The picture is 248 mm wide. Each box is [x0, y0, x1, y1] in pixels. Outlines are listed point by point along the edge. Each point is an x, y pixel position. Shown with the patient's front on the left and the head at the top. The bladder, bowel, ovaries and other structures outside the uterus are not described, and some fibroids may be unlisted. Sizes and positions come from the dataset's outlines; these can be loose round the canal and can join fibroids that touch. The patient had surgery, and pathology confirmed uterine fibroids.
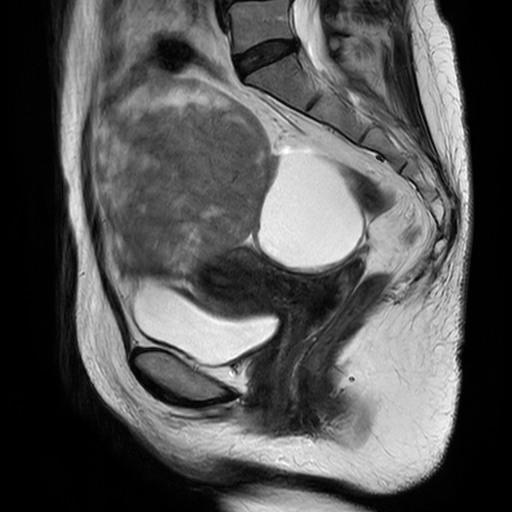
MRI of the female pelvis, sagittal T2 slice, full field of view.
The plane lies through the edge of the endometrial canal.
On this image:
- Whole uterus: outline 237,248 252,249 287,273 334,281 340,290 339,302 310,331 300,329 286,308 225,314 208,307 193,290 190,269
- Endometrial canal: box [212, 274, 230, 284]